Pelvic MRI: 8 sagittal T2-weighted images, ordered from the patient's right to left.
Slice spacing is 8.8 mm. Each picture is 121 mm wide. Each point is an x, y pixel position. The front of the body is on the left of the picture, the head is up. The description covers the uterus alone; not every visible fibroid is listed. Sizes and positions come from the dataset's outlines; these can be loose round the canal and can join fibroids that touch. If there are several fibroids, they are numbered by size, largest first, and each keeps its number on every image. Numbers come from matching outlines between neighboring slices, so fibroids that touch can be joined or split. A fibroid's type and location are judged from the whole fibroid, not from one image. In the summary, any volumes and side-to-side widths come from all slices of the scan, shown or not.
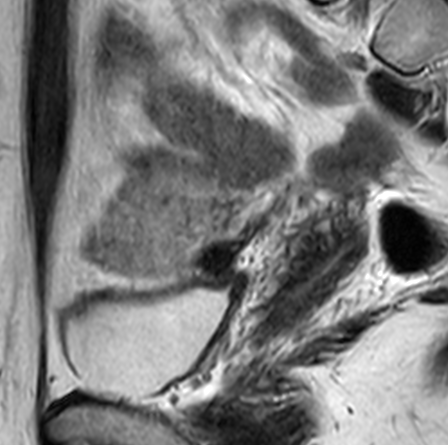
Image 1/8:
The plane lies through the right lateral part of the uterus. At least one fibroid is seen. Fibroid 1 at (211, 261): 1.5 x 0.9 cm, in the anterior body just above the isthmus, T2 hypointense to the myometrium.
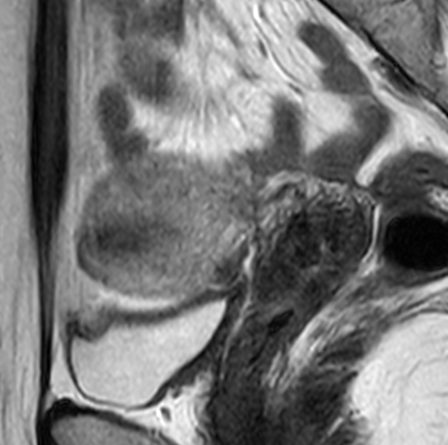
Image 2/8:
The plane lies through the right lateral part of the uterus. One fibroid is recorded on this image. Fibroid 1 at (229, 268): 8 x 6 mm, in the anterior body just above the isthmus.
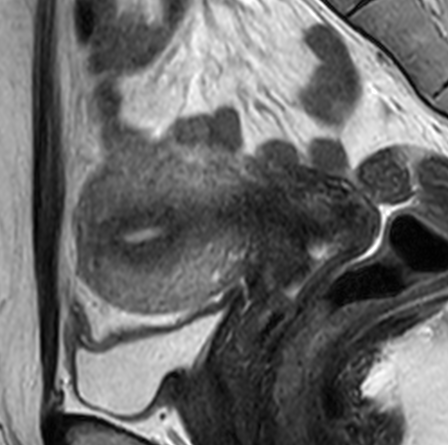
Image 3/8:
This image runs through the endocervical canal and the edge of the endometrial canal.
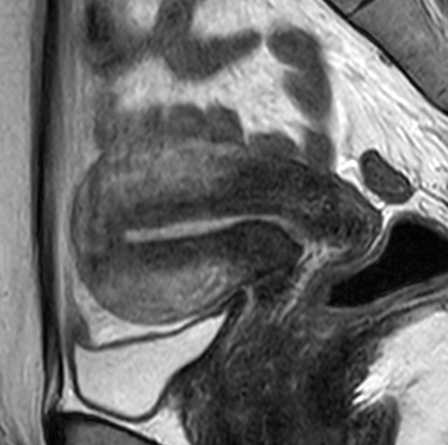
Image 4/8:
This image runs through the endometrial and endocervical canals.
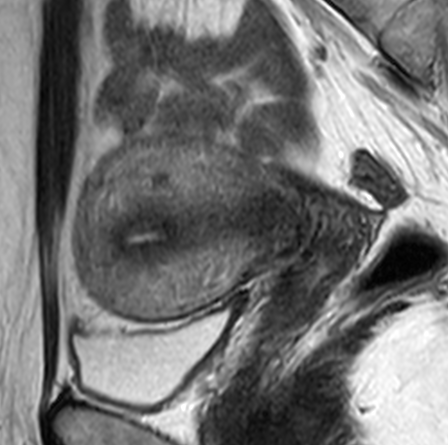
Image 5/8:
Level: through the myometrium, at the margin of the endometrial canal. At least one fibroid is seen. Fibroid 2 at (160, 178): 5 x 4 mm, intramural, in the posterior body.
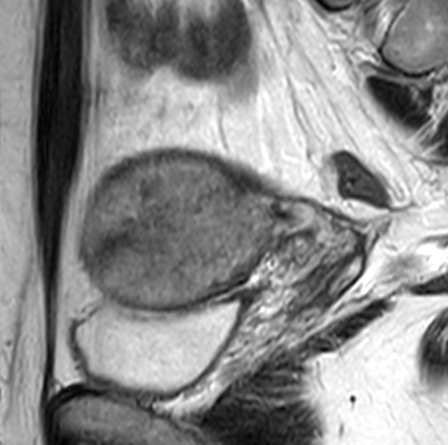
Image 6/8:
The plane lies through the left lateral part of the uterus.
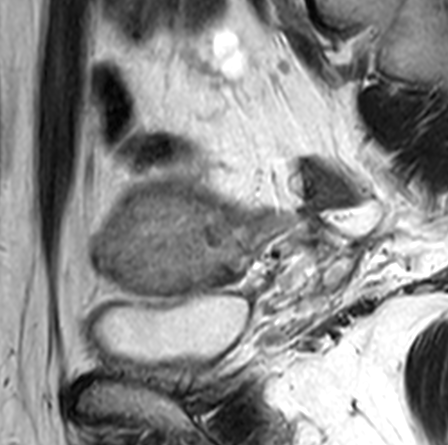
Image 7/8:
This image runs through the left lateral part of the uterus, away from the endometrium.
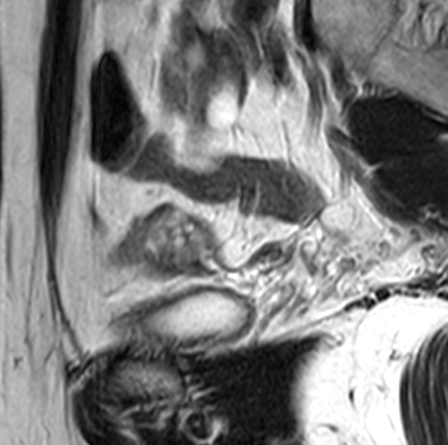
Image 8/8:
Level: through the left lateral part of the uterus.
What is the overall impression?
- The uterus is anteverted.
- Uterine size with any fibroids: about 8.0 x 5.1 x 7.0 cm, 120 mL.
- At least two fibroids are recorded.
- Fibroid 1, the largest (image 1): 1.5 x 0.9 cm, low in the anterior body, near the isthmus, T2 hypointense to the myometrium.
- Fibroid 2 (image 5): 5 x 4 mm, intramural, in the posterior body.
- The diagnosis of leiomyoma was confirmed by pathology.